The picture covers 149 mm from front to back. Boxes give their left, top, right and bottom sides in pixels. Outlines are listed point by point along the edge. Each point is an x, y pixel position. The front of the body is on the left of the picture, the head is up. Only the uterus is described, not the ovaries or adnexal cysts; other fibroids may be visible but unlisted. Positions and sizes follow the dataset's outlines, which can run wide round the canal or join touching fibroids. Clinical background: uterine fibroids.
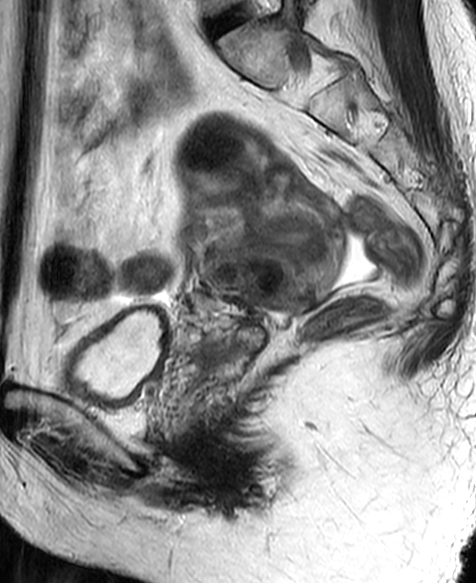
MRI of the uterus, T2-weighted sagittal image, cropped.
This image runs through the myometrium, at the margin of the endometrial canal. At least three fibroids are seen. Fibroid 1 at (216, 150): 20 x 12 mm, in the anterior uterine body, T2 hypointense to the myometrium. Fibroid 2 at (270, 274): 12 x 10 mm, intramural, in the posterior uterine body, T2 hypointense to the myometrium. Fibroid 3 at (226, 273): 7 x 7 mm, intramural.